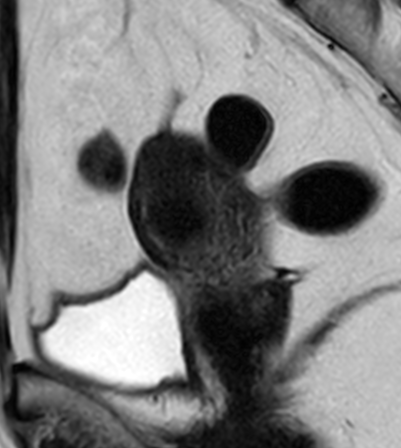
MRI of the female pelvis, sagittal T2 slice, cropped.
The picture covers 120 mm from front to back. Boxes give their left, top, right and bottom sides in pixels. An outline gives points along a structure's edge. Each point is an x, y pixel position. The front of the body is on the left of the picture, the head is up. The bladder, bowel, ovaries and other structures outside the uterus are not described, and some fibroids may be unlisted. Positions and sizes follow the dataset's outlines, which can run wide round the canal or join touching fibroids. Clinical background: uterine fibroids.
Level: through the myometrium, with the endometrium out of plane. An intramural fibroid measures 20 x 16 mm. It is T2 hypointense to the myometrium.
Structures:
- Whole uterus: outline (166, 131) (198, 136) (261, 203) (259, 246) (244, 259) (206, 276) (170, 271) (153, 261) (128, 211) (128, 186) (138, 155) (151, 136)
- Fibroid: outline (158, 186) (183, 188) (203, 206) (203, 226) (191, 241) (170, 239) (153, 224) (146, 200)